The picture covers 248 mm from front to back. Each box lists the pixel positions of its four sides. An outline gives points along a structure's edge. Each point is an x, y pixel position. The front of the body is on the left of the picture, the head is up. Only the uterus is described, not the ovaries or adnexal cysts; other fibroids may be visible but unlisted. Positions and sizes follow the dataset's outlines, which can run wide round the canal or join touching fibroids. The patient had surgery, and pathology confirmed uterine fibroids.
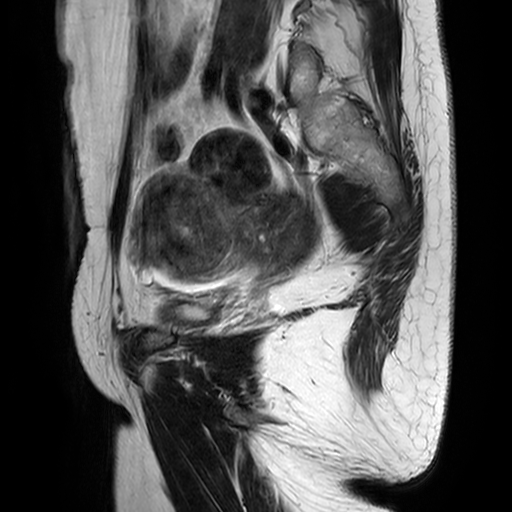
MRI of the pelvis, T2-weighted sagittal image, full field of view.
Level: through the lateral part of the uterus, away from the endometrium. Three myomas are recorded on this image. Myoma 1 at (183, 232): 5.2 x 4.4 cm, intramural/subserosal, T2 hypointense to the myometrium. Myoma 2 at (283, 234): 4.0 x 3.7 cm. Myoma 3 at (234, 161): 4.1 x 3.2 cm, T2 hypointense to the myometrium.